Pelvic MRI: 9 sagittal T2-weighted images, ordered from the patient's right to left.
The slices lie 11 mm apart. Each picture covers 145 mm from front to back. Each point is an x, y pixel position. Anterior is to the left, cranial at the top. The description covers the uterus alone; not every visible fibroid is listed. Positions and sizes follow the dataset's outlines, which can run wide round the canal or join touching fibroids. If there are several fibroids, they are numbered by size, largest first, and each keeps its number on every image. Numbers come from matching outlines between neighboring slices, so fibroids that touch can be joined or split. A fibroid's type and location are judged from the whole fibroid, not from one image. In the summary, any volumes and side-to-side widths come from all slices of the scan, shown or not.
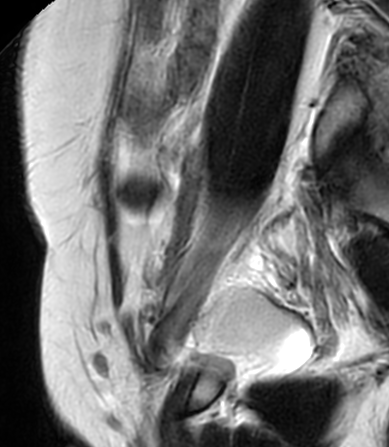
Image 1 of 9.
This image runs through a fibroid, away from the endometrium. One leiomyoma is recorded on this image. Leiomyoma 2 at (138, 191): 1.7 x 1.6 cm, in the right lateral uterine body.
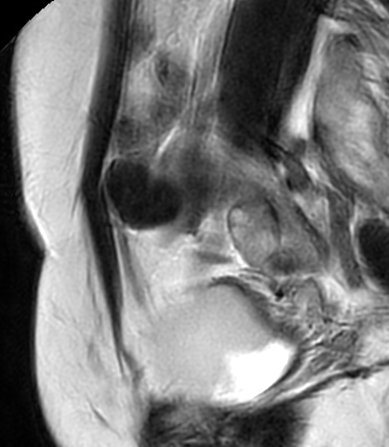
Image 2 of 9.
The plane lies through the right lateral part of the uterus, away from the endometrium. One leiomyoma is recorded on this image. Leiomyoma 2 at (143, 200): 3.2 x 2.3 cm, intramural/subserosal, in the right lateral body, T2 hypointense to the myometrium.
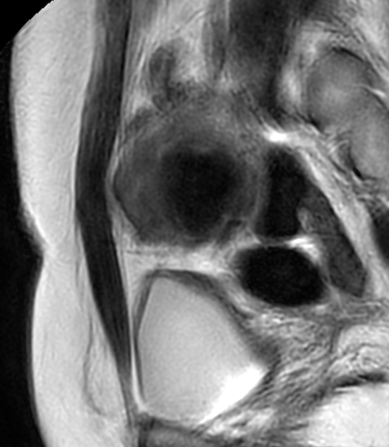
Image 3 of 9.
Level: through the right lateral part of the uterus, away from the endometrium. At least one leiomyoma is seen. Leiomyoma 1 at (200, 179): 3.7 x 3.2 cm, intramural, in the right lateral body, T2 hypointense to the myometrium.
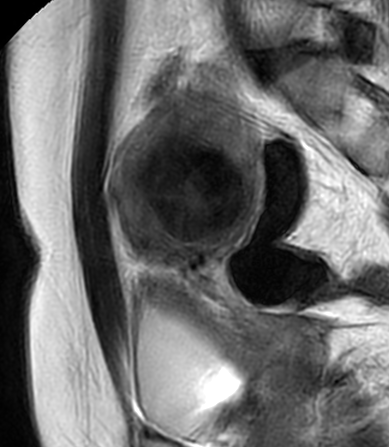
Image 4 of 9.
The slice passes through the right lateral part of the uterus, away from the endometrium. One leiomyoma is recorded on this image. Leiomyoma 1 at (197, 191): 4.2 x 3.7 cm, intramural, in the right lateral uterine body, T2 hypointense to the myometrium.
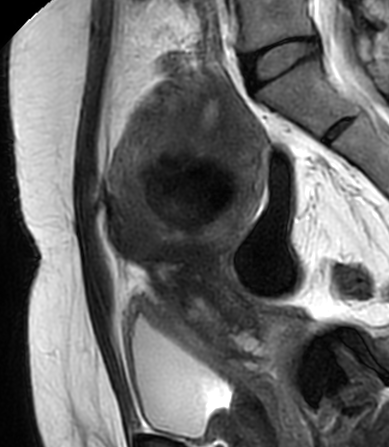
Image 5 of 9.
The slice passes through the body of the uterus and its endometrium. At least one leiomyoma is seen. Leiomyoma 1 at (190, 191): 3.9 x 3.1 cm, intramural, in the right lateral body, T2 hypointense to the myometrium. There are nabothian cysts, up to 1.3 cm.
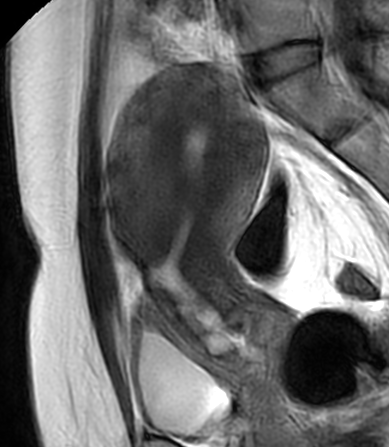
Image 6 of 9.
The plane lies along the endocervical canal and up the endometrial canal. There is a nabothian cyst of 1.2 cm.
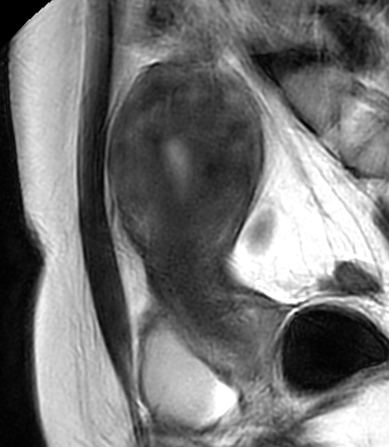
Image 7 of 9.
Level: through the endometrial canal.
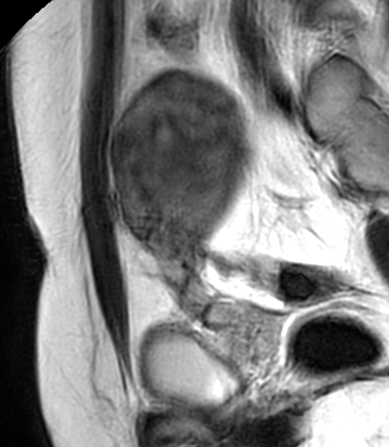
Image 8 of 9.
Level: through the edge of the endometrial canal.
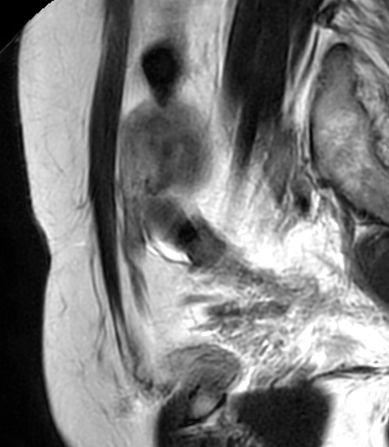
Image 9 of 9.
The plane lies through the left lateral part of the uterus.
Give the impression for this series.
- Uterine size with any fibroids: about 12.0 x 6.5 x 9.3 cm, 280 mL.
- There are at least two leiomyomas.
- Leiomyoma 1, the largest (image 4): 4.2 x 3.7 x 3.9 cm, intramural, in the right lateral body, T2 hypointense to the myometrium.
- Leiomyoma 2 (image 2): 3.2 x 2.3 x 2.2 cm, intramural/subserosal, in the right lateral uterine body, T2 hypointense to the myometrium.
- The leiomyomas together take up about 38 mL.
- Nabothian cysts measure up to 1.3 cm.